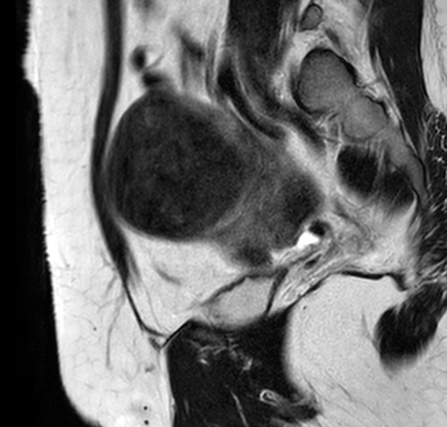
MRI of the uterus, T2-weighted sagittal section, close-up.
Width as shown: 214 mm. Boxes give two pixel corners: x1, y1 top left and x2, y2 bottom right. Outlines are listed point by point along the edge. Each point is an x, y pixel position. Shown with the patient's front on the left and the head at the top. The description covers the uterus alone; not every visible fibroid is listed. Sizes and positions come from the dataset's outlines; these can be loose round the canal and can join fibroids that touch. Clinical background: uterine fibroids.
The plane lies through the lateral part of the uterus, away from the endometrium. This slice shows at least three myomas. Myoma 1 at (172, 173): 72 x 68 mm. Myoma 2 at (300, 198): 26 x 18 mm. Myoma 3 at (252, 257): 19 x 11 mm. All are hypointense to the myometrium on T2.